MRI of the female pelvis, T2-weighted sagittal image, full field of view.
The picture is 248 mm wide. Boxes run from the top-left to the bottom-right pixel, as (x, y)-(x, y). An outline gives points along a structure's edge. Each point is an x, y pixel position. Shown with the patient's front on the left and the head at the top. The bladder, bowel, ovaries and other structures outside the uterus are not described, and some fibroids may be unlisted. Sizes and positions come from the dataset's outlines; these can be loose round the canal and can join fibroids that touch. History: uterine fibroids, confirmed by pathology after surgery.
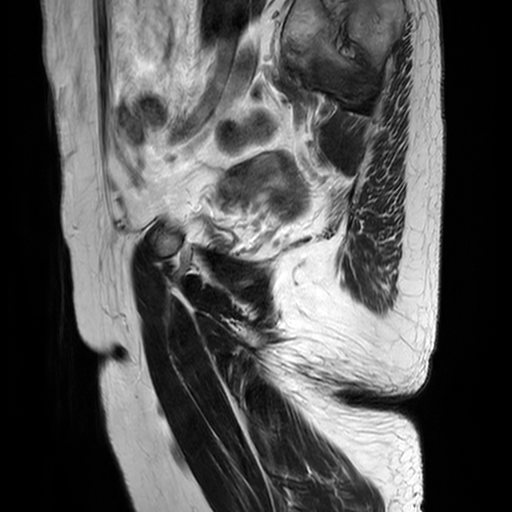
The slice passes through a fibroid, away from the endometrium. A 4.6 x 3.5 cm fibroid is seen. It is larger on neighboring slices.
The fibroid is seen at outline (264, 151) (287, 151) (294, 158) (309, 194) (308, 205) (299, 217) (282, 222) (275, 218) (264, 201) (254, 201) (237, 211) (225, 211) (218, 205) (217, 186) (224, 174) (231, 167).